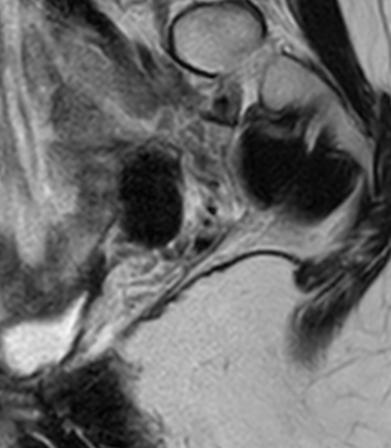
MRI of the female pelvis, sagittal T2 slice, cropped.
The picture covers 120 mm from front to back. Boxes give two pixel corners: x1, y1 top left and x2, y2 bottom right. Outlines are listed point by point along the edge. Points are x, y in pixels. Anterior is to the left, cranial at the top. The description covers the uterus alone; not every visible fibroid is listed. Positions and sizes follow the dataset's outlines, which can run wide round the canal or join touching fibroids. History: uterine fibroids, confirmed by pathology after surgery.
This image runs through fibroid tissue at the edge of the uterus. A 30 x 21 mm fibroid is seen at (151, 193). On T2 it is hypointense relative to the myometrium.